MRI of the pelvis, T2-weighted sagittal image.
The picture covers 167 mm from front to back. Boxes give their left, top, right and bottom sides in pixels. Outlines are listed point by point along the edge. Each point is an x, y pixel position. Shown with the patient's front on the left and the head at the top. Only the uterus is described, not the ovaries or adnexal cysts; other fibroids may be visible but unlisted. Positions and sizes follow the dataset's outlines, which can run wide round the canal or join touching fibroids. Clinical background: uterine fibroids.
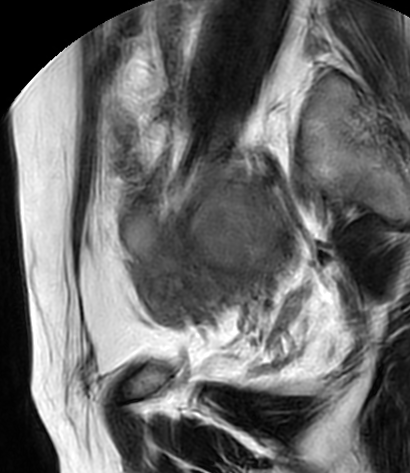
Findings: The slice passes through the lateral part of the uterus. A fibroid measures 4.1 x 3.5 cm. This slice cuts it off-center. It is T2 isointense to the myometrium.
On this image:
- Whole uterus: box left=132, top=172, right=301, bottom=329
- Fibroid: box left=192, top=183, right=282, bottom=270
Impression: Uterine fibroid, 4.1 x 3.5 cm in this plane.